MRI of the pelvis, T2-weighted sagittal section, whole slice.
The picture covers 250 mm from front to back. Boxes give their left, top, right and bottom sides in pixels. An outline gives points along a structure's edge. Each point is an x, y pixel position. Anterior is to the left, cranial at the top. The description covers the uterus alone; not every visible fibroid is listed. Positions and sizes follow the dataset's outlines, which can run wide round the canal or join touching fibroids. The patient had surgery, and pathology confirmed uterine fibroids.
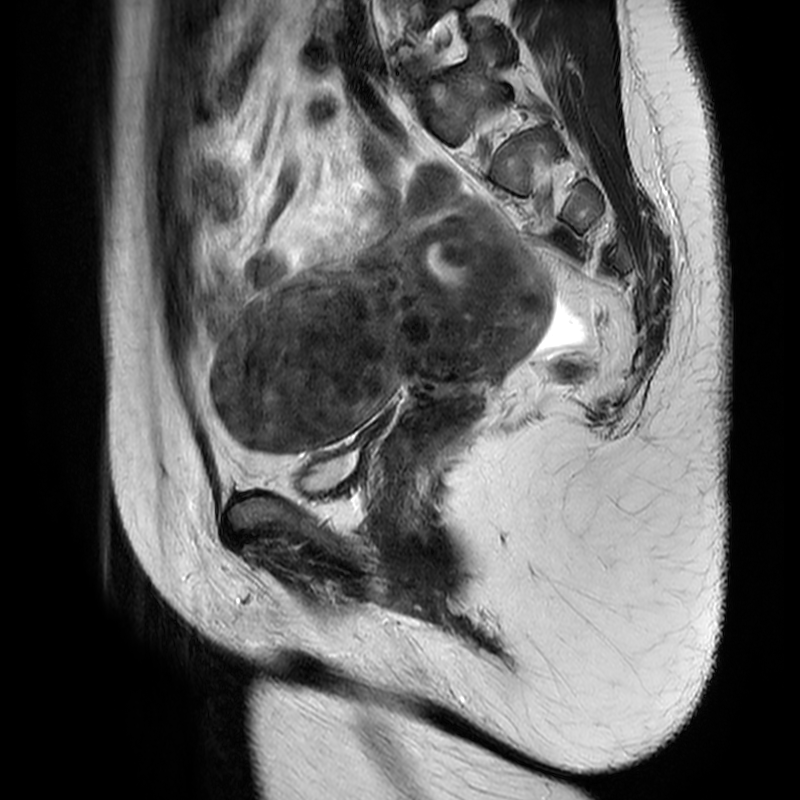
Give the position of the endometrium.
Outline (445, 239) (465, 242) (448, 241) (443, 245) (440, 258) (446, 266) (462, 267) (470, 262) (467, 280) (457, 298) (458, 307) (449, 289) (429, 270) (426, 263) (427, 249) (436, 241).
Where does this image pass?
The slice passes through the endometrial canal.
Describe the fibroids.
Four myomas are recorded on this image. Myoma 1 at (317, 356): 73 x 53 mm, subserosal, T2 isointense to the myometrium. Myoma 2 at (453, 254): 10 x 10 mm, submucosal, T2 hypointense to the myometrium. Myoma 3 at (454, 225): 7 x 6 mm. Myoma 4 at (531, 300): 8 x 5 mm, intramural, in the posterior body. Myoma 1 is mostly exophytic.